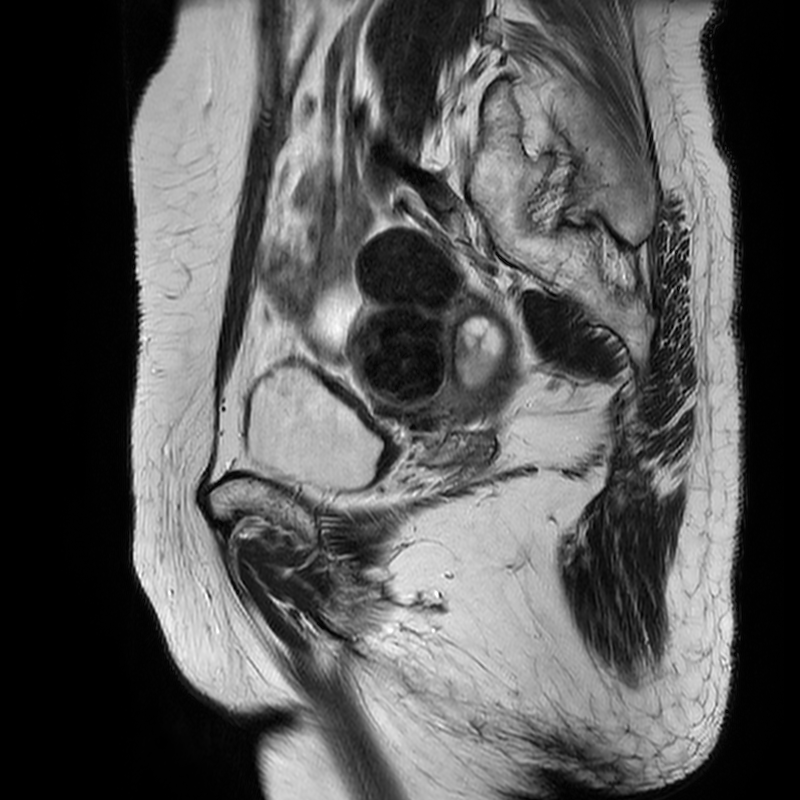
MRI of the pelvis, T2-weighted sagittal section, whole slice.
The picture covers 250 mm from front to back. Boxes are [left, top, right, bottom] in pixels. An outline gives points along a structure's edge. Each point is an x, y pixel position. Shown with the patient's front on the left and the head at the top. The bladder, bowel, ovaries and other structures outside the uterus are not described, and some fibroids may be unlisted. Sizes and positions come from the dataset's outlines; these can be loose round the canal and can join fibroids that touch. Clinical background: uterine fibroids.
Level: through the body of the uterus and its endometrium. Two leiomyomas are recorded on this image. Leiomyoma 1: 32 x 31 mm, low in the anterior body, near the isthmus. Leiomyoma 2: 35 x 25 mm, in the anterior fundus. Both are hypointense to the myometrium on T2.
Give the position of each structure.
Uterus with any fibroids: box [346, 228, 524, 435].
Endometrial canal: box [454, 316, 502, 390].
Leiomyoma 1 occupies box [356, 310, 443, 406].
Leiomyoma 2: box [355, 228, 464, 313].